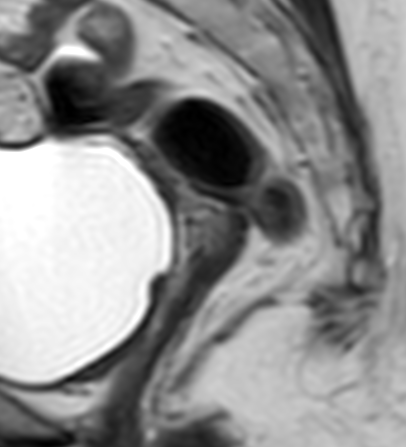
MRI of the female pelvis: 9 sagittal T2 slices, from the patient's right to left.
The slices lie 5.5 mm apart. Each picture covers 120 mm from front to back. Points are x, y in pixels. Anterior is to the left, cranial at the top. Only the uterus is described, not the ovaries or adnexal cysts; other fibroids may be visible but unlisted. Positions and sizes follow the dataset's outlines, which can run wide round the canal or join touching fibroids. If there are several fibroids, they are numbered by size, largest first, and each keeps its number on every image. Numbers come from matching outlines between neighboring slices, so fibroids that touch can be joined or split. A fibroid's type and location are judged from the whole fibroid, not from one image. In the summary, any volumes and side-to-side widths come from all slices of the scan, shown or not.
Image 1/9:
Level: through the cervix, with little or none of the uterine body in plane.
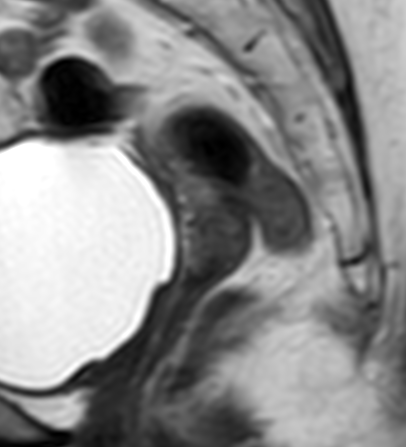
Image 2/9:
Level: through the myometrium beside the endometrial canal.
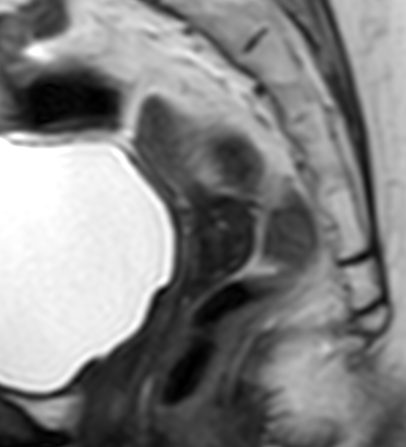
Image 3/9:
This image runs through the endocervical canal, with the endometrium out of plane. There is a nabothian cyst of 3 mm.
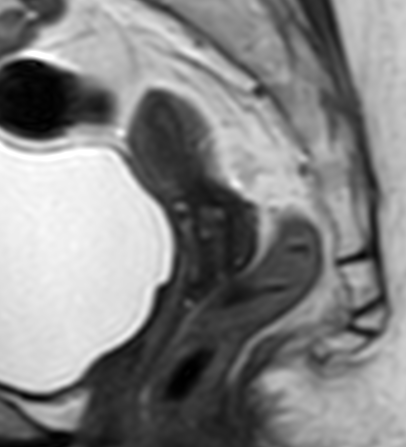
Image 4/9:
This image runs through the endocervical canal and the edge of the endometrial canal. There are nabothian cysts, up to 3 mm.
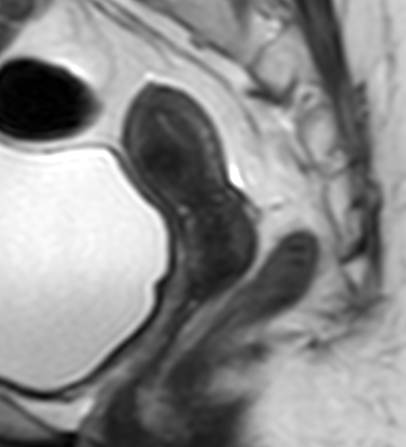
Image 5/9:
The plane lies through the myometrium, at the margin of the endometrial canal. There is a 10 x 9 mm intramural leiomyoma in the anterior body at (166, 164). It is T2 hypointense to the myometrium.
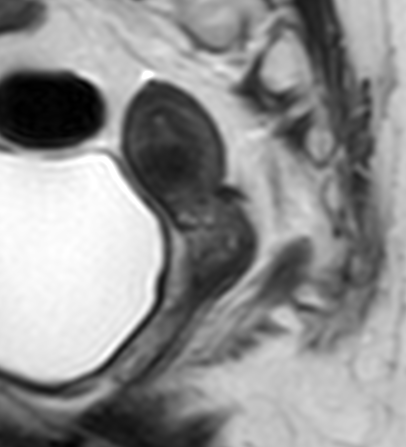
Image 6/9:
Level: through the edge of the endometrial canal. A 1.4 x 1.1 cm intramural leiomyoma is seen in the anterior uterine body at (166, 166). On T2 it is hypointense relative to the myometrium.
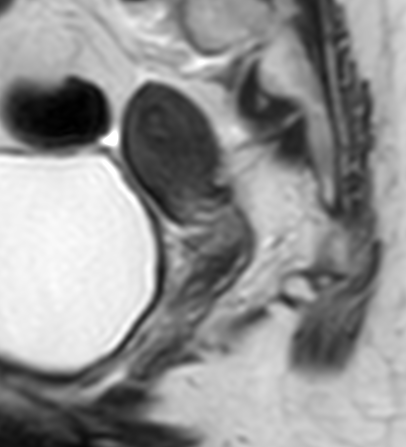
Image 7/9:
The plane lies through the left lateral part of the uterus, away from the endometrium.
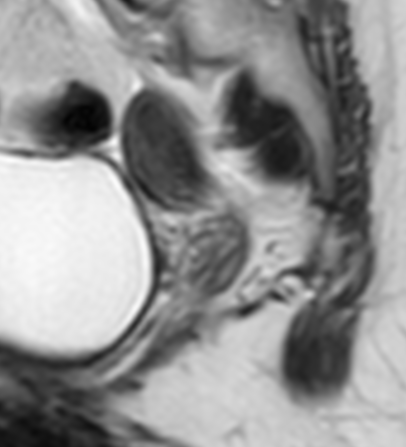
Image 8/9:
This image runs through the left lateral part of the uterus.
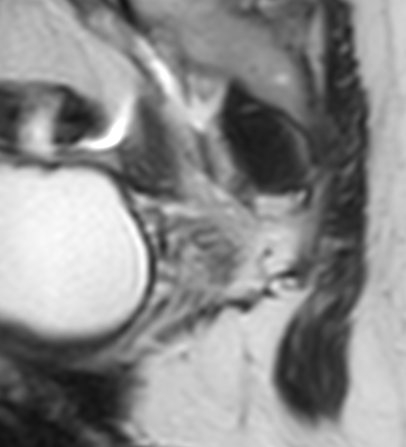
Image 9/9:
Level: through the left lateral part of the uterus.
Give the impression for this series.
- One leiomyoma is recorded.
- The leiomyoma (image 6): 1.4 x 1.1 cm, intramural, in the anterior body, T2 hypointense to the myometrium.
- Nabothian cysts are present, up to 3 mm.
- The diagnosis of leiomyoma was confirmed by pathology.